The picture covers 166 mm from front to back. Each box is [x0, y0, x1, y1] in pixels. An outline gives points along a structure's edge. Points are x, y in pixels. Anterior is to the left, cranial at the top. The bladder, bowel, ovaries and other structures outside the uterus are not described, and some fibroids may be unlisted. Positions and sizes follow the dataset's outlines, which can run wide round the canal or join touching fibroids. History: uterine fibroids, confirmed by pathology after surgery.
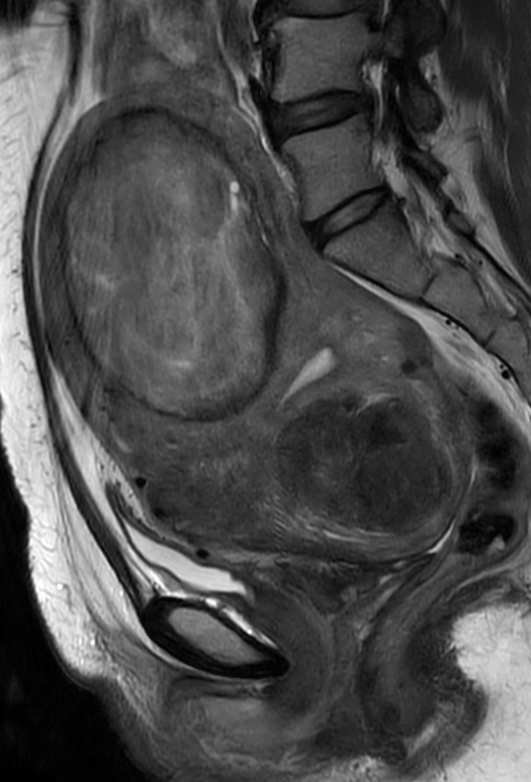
MRI of the pelvis, T2-weighted sagittal image.
Findings: The slice passes through the body of the uterus and its endometrium. Two leiomyomas are recorded on this image. Leiomyoma 1 at (176, 294): 9.9 x 6.7 cm, intramural. Leiomyoma 2 at (370, 462): 5.8 x 4.5 cm, in the posterior body, T2 hypointense to the myometrium. The distance from leiomyoma 1 to the endometrium is 6 mm.
Impression: Uterine leiomyomas; the largest on this image measures 9.9 x 6.7 cm.